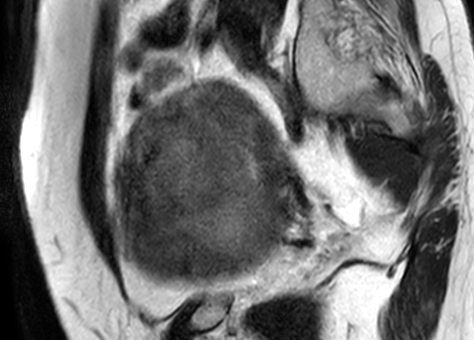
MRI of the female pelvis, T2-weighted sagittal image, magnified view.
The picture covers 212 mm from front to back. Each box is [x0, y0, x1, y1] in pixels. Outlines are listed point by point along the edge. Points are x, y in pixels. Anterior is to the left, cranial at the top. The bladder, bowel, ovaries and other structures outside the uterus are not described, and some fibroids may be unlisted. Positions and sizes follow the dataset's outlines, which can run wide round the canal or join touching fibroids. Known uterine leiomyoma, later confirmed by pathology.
The plane lies through the lateral part of the uterus. A 66 x 53 mm fibroid is seen. This slice cuts it off-center.
The whole uterus occupies box [114, 79, 299, 285].
The fibroid is seen at box [148, 137, 272, 256].